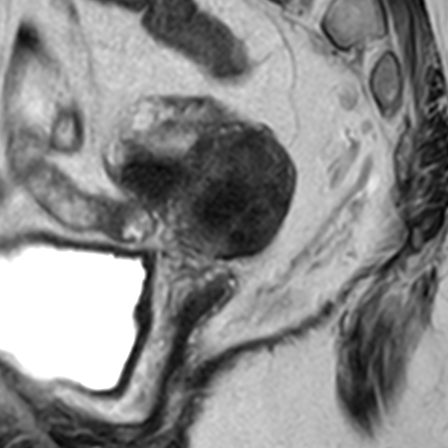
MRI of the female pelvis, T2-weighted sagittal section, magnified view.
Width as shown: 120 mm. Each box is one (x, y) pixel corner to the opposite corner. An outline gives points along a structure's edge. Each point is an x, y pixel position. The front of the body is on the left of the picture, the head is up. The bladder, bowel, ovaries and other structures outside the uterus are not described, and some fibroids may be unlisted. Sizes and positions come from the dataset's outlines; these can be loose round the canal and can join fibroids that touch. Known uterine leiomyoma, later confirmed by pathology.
Level: through the lateral part of the uterus. At least two fibroids are seen. Fibroid 1 at (154, 182): 17 x 13 mm. Fibroid 2 at (223, 200): 16 x 12 mm. Both are hypointense to the myometrium on T2. This slice cuts fibroid 1 off-center.